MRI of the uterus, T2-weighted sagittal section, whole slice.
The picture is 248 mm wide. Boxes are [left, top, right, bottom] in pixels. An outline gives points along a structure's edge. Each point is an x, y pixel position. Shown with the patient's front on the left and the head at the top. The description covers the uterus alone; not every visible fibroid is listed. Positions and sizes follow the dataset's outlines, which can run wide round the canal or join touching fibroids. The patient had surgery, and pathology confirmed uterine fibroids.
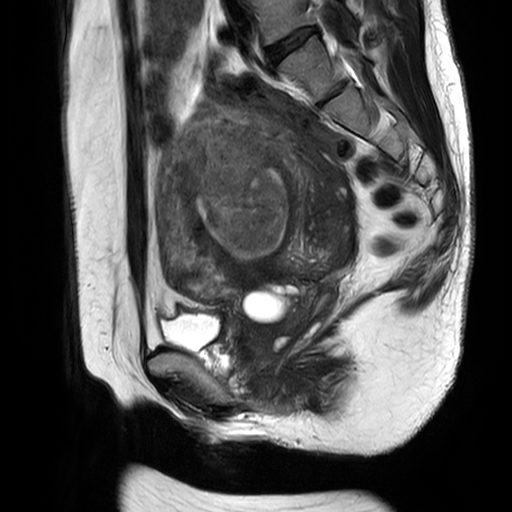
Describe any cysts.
There are nabothian cysts, up to 24 mm.
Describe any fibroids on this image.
At least three fibroids are seen. Fibroid 1 at (245, 204): 60 x 40 mm, submucosal. Fibroid 2 at (327, 220): 39 x 26 mm, intramural, T2 hypointense to the myometrium. Fibroid 3 at (188, 279): 19 x 11 mm, intramural. Fibroid 1 is larger on neighboring slices.
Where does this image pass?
Level: through the body of the uterus and its endometrium.
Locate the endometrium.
Outline 269,169 273,169 281,178 290,200 285,235 274,252 261,258 235,256 221,246 204,225 195,197 197,194 199,196 209,224 228,248 235,253 246,255 264,253 281,239 286,222 284,189 279,179.